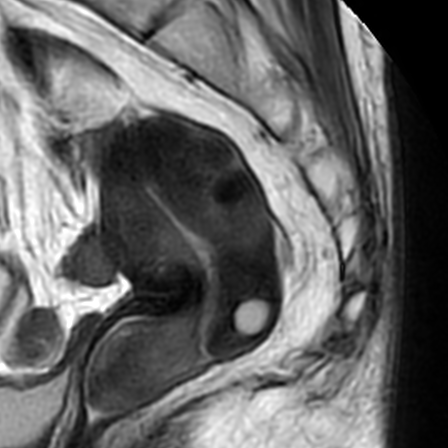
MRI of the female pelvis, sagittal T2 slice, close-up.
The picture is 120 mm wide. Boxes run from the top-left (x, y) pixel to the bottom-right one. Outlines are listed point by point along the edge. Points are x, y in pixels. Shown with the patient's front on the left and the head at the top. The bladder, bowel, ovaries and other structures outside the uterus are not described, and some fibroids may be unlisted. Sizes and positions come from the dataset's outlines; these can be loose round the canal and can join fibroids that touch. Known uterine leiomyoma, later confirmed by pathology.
Findings: The plane lies along the endocervical canal and up the endometrial canal. Two fibroids are recorded on this image. Fibroid 1: 1.1 x 0.8 cm, intramural, T2 isointense to the myometrium. Fibroid 2: 1.0 x 0.8 cm, T2 hypointense to the myometrium. Fibroid 1 is larger on neighboring slices. There is a nabothian cyst of 1.1 cm.
Positions:
- Uterus: outline 160,117 229,140 264,202 277,317 247,349 212,354 195,309 149,315 104,249 109,155 124,132
- Endometrial and endocervical canal: outline 149,185 160,204 185,229 214,247 219,294 205,332 200,322 200,310 205,299 205,272 200,265 200,259 192,244 155,205 147,192
- Fibroid 1: box (192, 140) to (231, 167)
- Fibroid 2: box (213, 173) to (246, 202)
- Nabothian cyst: box (235, 298) to (269, 332)
Impression: Multiple uterine fibroids, the largest 1.1 x 0.8 cm in this plane.